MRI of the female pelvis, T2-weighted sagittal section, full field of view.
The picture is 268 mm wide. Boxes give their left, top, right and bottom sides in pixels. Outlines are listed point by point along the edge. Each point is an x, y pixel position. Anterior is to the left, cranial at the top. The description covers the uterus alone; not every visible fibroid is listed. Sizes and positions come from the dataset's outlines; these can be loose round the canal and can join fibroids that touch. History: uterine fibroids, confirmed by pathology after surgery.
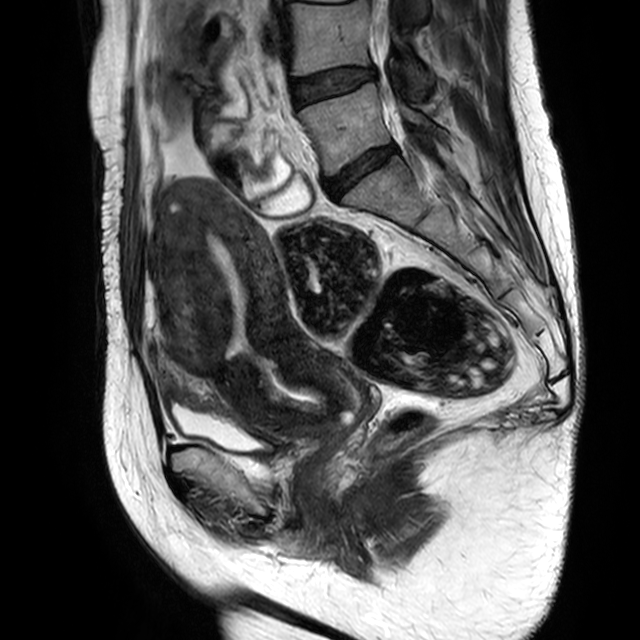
The plane lies along the endocervical canal and up the endometrial canal. Size of the uterus in this plane: 126 x 64 mm, fibroids included. A fibroid in the anterior uterine body measures 26 x 25 mm. This slice cuts it off-center. It has heterogeneous T2 signal. There is a nabothian cyst of 7 mm.
Structures:
- Uterus: outline (181, 179) (217, 184) (265, 233) (297, 327) (337, 355) (354, 395) (351, 422) (317, 439) (285, 437) (246, 420) (212, 379) (186, 369) (168, 353) (159, 332) (148, 244) (160, 193)
- Endometrial and endocervical canal: outline (208, 231) (222, 241) (238, 278) (248, 291) (244, 310) (244, 333) (249, 346) (260, 356) (274, 362) (275, 370) (287, 386) (316, 389) (321, 394) (322, 411) (309, 411) (270, 397) (262, 386) (260, 370) (245, 353) (225, 356) (234, 319) (233, 295) (226, 274) (210, 254)
- Fibroid: outline (194, 299) (212, 302) (223, 317) (222, 345) (207, 357) (187, 356) (172, 347) (167, 338) (168, 326) (178, 310)
- Nabothian cyst: box left=339, top=412, right=354, bottom=423